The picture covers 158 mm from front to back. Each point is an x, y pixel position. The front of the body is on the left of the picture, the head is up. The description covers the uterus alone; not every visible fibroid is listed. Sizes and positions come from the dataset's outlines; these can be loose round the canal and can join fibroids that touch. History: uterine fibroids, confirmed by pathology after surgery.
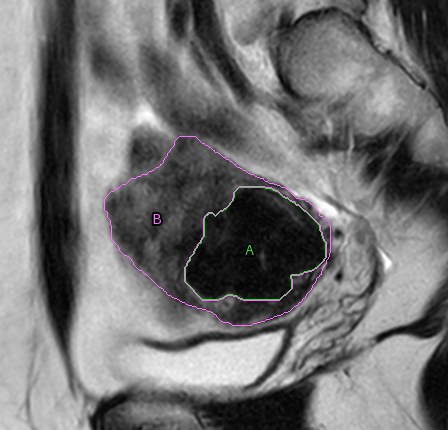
MRI of the female pelvis, sagittal T2 slice, with some structures outlined and lettered.
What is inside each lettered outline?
A: fibroid
B: myometrium
This image runs through the lateral part of the uterus, away from the endometrium. An intramural fibroid measures 52 x 42 mm. It reaches the serosa. It is hypointense to the myometrium on T2.